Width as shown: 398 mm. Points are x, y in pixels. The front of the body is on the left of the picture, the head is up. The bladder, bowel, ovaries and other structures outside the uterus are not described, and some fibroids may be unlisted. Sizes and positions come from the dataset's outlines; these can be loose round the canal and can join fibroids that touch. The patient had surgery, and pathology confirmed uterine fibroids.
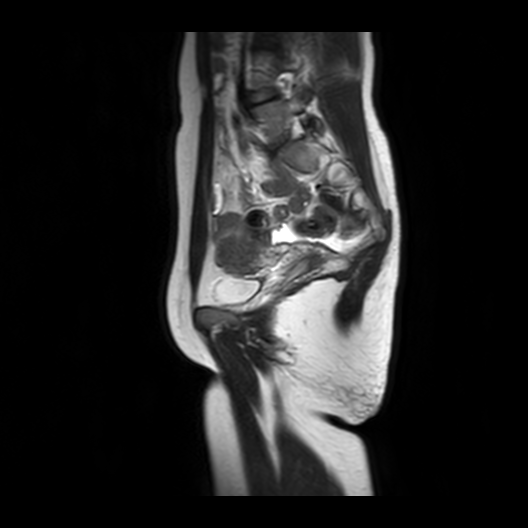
MRI of the uterus, sagittal T2 slice, full field of view.
This image runs through the lateral part of the uterus, away from the endometrium.
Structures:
- Myometrium: (238, 253)